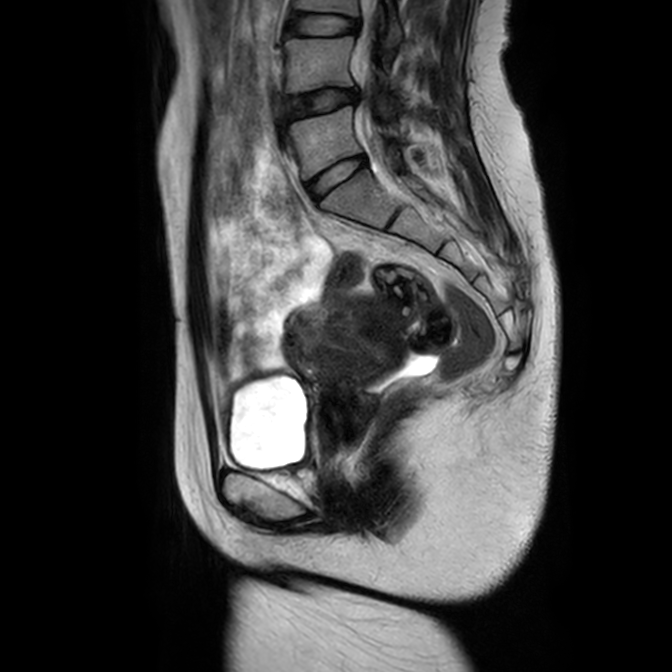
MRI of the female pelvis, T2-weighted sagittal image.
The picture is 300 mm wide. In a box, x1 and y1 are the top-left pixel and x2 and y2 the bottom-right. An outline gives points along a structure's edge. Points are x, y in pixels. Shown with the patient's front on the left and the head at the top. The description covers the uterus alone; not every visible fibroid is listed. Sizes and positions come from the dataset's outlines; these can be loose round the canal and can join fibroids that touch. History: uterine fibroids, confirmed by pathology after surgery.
Findings: Level: through the myometrium, with the endometrium out of plane. There is a 4.1 x 3.8 cm fibroid. It is larger on neighboring slices.
Impression: Uterine fibroid, 4.1 x 3.8 cm in this plane.